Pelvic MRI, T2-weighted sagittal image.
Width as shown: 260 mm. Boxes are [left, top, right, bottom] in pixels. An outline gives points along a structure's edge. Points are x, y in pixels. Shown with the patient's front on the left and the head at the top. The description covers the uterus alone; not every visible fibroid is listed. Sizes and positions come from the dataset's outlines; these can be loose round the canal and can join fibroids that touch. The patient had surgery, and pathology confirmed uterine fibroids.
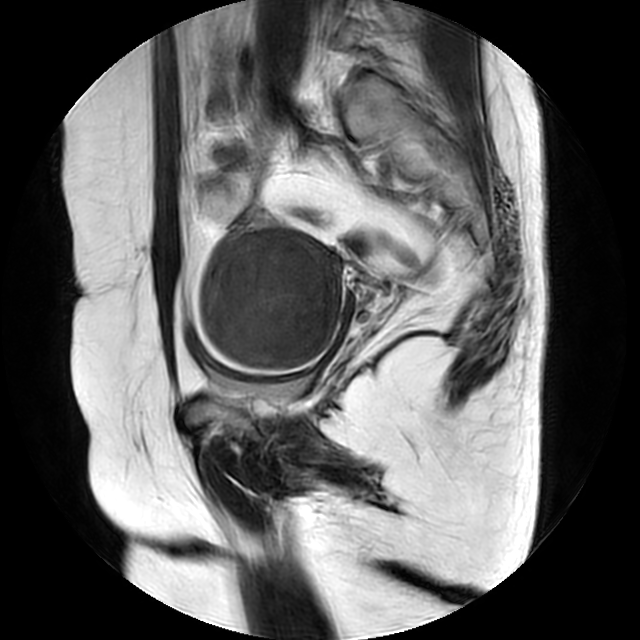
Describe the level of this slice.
The plane lies through the lateral part of the uterus.
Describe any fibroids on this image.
There is a 6.0 x 5.8 cm subserosal fibroid. More than half of it projects beyond the myometrium. It is T2 isointense to the myometrium.
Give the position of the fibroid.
Box [200, 234, 339, 368].